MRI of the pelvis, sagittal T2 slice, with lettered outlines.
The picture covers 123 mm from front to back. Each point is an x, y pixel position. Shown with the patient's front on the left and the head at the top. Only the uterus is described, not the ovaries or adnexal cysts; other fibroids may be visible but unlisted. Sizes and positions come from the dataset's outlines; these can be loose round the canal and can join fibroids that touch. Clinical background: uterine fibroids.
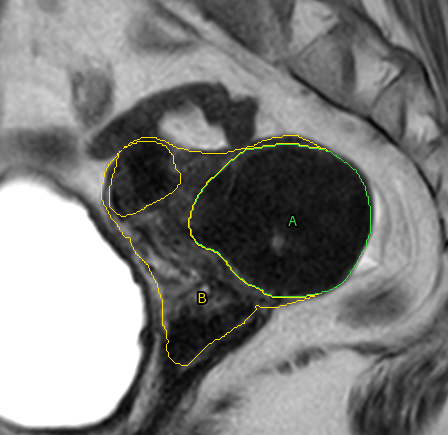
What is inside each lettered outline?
A: leiomyoma 1
B: myometrium
This image runs through the lateral part of the uterus, away from the endometrium. This slice shows at least two leiomyomas. Leiomyoma 1 at (290, 220): 50 x 43 mm, intramural/subserosal. Leiomyoma 2 at (144, 173): 23 x 18 mm, intramural/subserosal. Both are hypointense to the myometrium on T2.